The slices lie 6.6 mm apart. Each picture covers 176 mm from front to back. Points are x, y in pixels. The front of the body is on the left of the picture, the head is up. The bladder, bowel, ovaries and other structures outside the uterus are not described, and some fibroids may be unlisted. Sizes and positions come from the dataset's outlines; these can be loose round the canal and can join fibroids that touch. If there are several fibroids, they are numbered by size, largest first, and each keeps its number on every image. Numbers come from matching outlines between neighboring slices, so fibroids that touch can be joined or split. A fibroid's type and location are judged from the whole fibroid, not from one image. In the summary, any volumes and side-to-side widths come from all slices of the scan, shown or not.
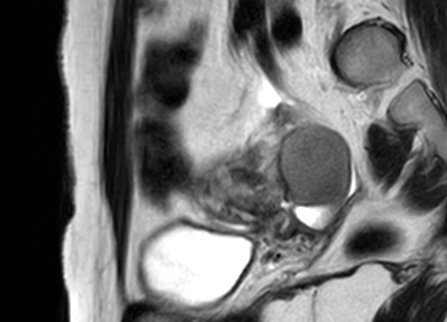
Pelvic MRI: 12 sagittal T2-weighted images, ordered from the patient's left to right.
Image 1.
The plane lies through the left lateral part of the uterus, away from the endometrium. Points: myometrium (245, 187).
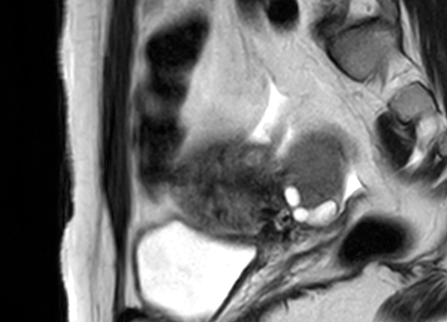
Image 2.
The plane lies through the left lateral part of the uterus. Points: myometrium (231, 187).
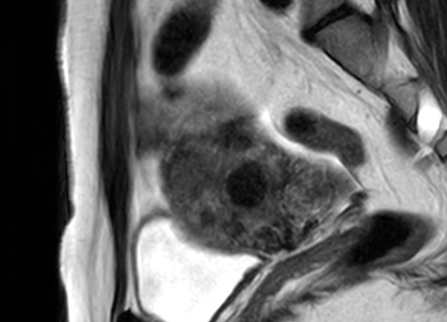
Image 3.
The slice passes through the left lateral part of the uterus. At least three fibroids are seen. Fibroid 1: 39 x 22 mm, in the posterior body and fundus. Fibroid 5: 20 x 15 mm, intramural, at the left lateral isthmus, reaching the serosa. Fibroid 6: 19 x 16 mm, intramural, in the left lateral uterine body, T2 hypointense to the myometrium. Points: myometrium (193, 175), fibroid 1 (208, 106), fibroid 5 (306, 197), fibroid 6 (246, 187).
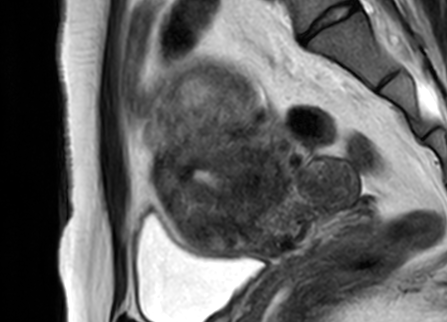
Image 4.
The slice passes through the body of the uterus and its endometrium. At least three fibroids are seen. Fibroid 1: 50 x 33 mm, transmural (submucosal/subserosal), in the posterior body and fundus. Fibroid 3: 26 x 22 mm, in the posterior isthmus, T2 isointense to the myometrium. Fibroid 4: 22 x 17 mm, intramural/subserosal, in the anterior uterine body, T2 isointense to the myometrium. Points: myometrium (263, 203), endometrium (206, 177), fibroid 1 (204, 107), fibroid 3 (330, 183), fibroid 4 (209, 229).
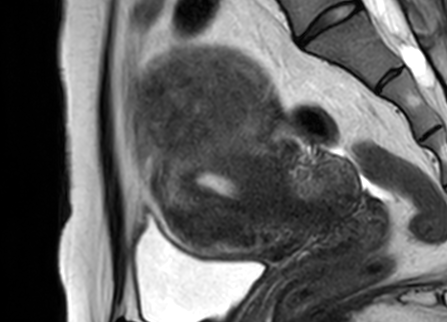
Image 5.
Level: through the body of the uterus and its endometrium. This slice shows at least two fibroids. Fibroid 1: 57 x 43 mm, transmural (submucosal/subserosal), in the posterior body and fundus, T2 isointense to the myometrium. Fibroid 3: 24 x 19 mm, at the posterior isthmus, T2 isointense to the myometrium. Points: myometrium (274, 165), endometrium (209, 180), fibroid 1 (194, 97), fibroid 3 (338, 183).
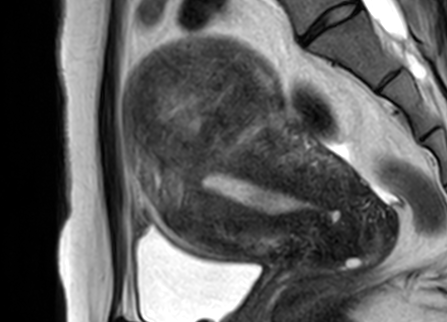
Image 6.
The plane lies through the endometrial canal. At least one fibroid is seen. Fibroid 1: 63 x 50 mm, transmural (submucosal/subserosal), in the posterior body and fundus, T2 isointense to the myometrium. At least two nabothian cysts are seen, the largest 6 mm. Points: myometrium (280, 154), endometrium (237, 190), fibroid 1 (192, 98), nabothian cyst (353, 262), nabothian cyst (337, 214).
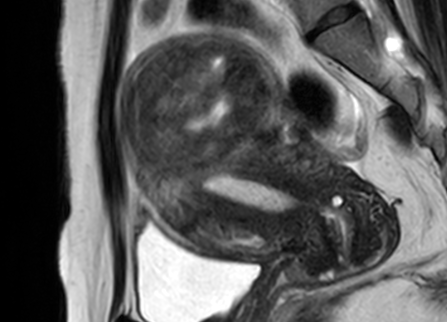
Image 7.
Level: through the endometrial and endocervical canals. At least one fibroid is seen. Fibroid 1: 62 x 51 mm, transmural (submucosal/subserosal), in the posterior body and fundus, T2 isointense to the myometrium. A 5 mm nabothian cyst is seen. Points: myometrium (281, 154), endometrium (252, 194), endocervical canal (340, 218), fibroid 1 (190, 106), nabothian cyst (337, 200).
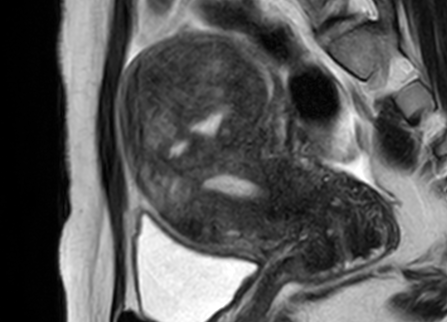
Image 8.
The plane lies along the endocervical canal and up the endometrial canal. One fibroid is recorded on this image. Fibroid 1: 59 x 48 mm, transmural (submucosal/subserosal), in the posterior body and fundus, T2 isointense to the myometrium. Points: myometrium (300, 195), endometrium (226, 183), endocervical canal (343, 248), fibroid 1 (184, 107).
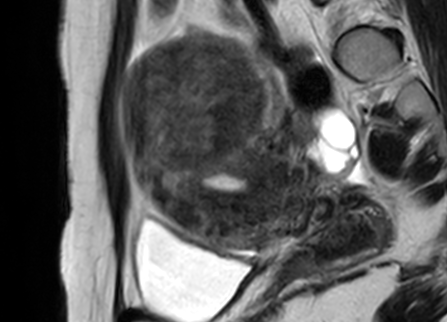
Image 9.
The slice passes through the endometrial canal. One fibroid is recorded on this image. Fibroid 1: 59 x 53 mm, transmural (submucosal/subserosal), in the posterior body and fundus, T2 isointense to the myometrium. Points: myometrium (287, 199), endometrium (222, 182), fibroid 1 (189, 102).
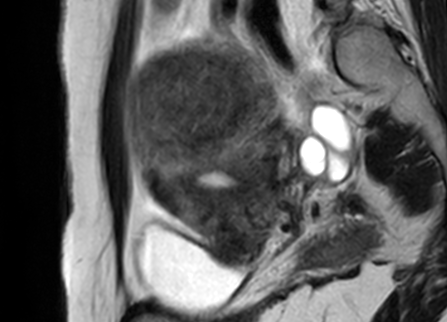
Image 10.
The slice passes through the endometrial canal. Two fibroids are recorded on this image. Fibroid 1: 60 x 46 mm, transmural (submucosal/subserosal), in the posterior body and fundus, T2 isointense to the myometrium. Fibroid 2: 25 x 13 mm, subserosal, off the anterior body. Points: myometrium (263, 161), endometrium (209, 180), fibroid 1 (197, 98), fibroid 2 (235, 247).
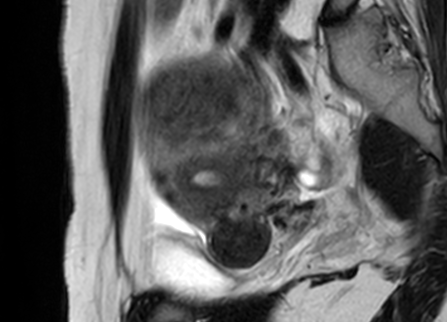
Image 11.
The slice passes through the endometrial canal. At least two fibroids are seen. Fibroid 1: 41 x 40 mm, transmural (submucosal/subserosal), in the posterior body and fundus. Fibroid 2: 27 x 22 mm, subserosal, off the anterior body. Points: myometrium (261, 178), endometrial canal (208, 178), fibroid 1 (192, 100), fibroid 2 (240, 243).
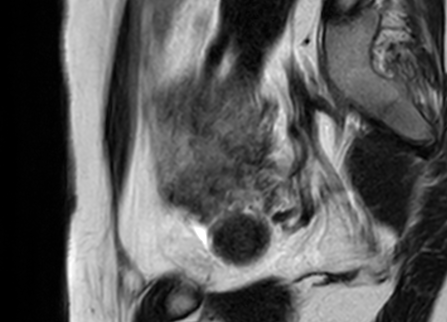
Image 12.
The slice passes through the right lateral part of the uterus, away from the endometrium. One fibroid is recorded on this image. Fibroid 2: 25 x 23 mm, subserosal, off the anterior body. Points: myometrium (211, 137), fibroid 2 (240, 237).
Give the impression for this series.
- The uterus lies anteverted.
- With any fibroids the uterus measures about 123 x 76 x 79 mm (two sagittal diameters x width) and 330 mL.
- At least six fibroids are recorded.
- Fibroid 1, the largest (image 9): 59 x 53 x 59 mm, transmural (submucosal/subserosal), in the posterior body and fundus, T2 isointense to the myometrium.
- Fibroid 2 (image 12): 25 x 23 mm, subserosal, off the anterior body.
- Fibroid 3 (image 4): 26 x 22 mm, at the posterior isthmus, T2 isointense to the myometrium.
- Total fibroid volume is about 123 mL.
- Nabothian cysts are present, up to 6 mm.
- Pathology after surgery confirmed uterine fibroids.